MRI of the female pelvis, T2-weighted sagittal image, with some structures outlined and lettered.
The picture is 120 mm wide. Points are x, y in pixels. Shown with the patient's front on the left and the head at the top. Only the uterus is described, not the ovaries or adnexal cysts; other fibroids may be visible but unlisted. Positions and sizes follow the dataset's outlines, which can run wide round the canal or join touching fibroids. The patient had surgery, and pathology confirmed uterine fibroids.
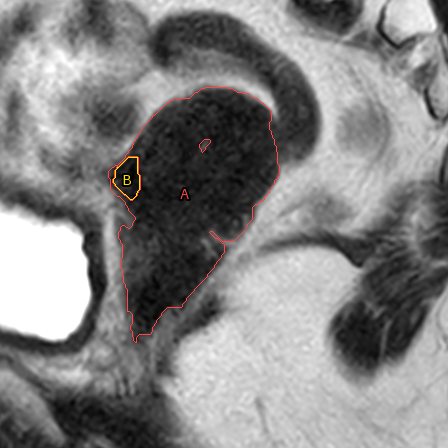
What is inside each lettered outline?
A: myometrium
B: fibroid
This image runs through the myometrium, at the margin of the endometrial canal. There is a 12 x 8 mm intramural/subserosal fibroid low in the anterior body, near the isthmus at (127, 180).